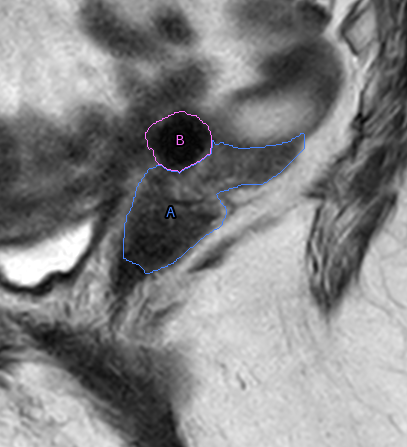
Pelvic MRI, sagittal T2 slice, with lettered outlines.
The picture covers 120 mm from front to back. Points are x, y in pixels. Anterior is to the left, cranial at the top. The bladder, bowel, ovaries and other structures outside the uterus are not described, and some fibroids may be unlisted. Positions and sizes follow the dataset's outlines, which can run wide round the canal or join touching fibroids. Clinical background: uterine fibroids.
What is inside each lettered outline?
A: myometrium
B: myoma
The slice passes through the myometrium, with the endometrium out of plane. There is a 2.0 x 1.8 cm subserosal myoma at (181, 140). It is T2 hypointense to the myometrium.